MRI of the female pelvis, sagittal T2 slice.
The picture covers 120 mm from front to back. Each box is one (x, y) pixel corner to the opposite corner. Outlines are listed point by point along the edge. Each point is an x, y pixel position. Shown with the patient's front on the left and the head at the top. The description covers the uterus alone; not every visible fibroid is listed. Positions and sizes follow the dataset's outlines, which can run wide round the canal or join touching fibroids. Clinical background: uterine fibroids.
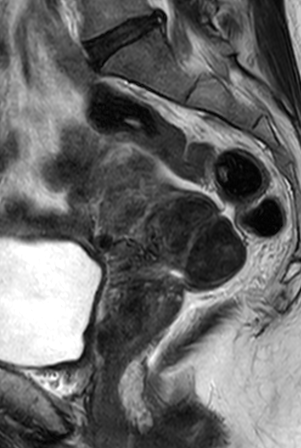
This image runs through the lateral part of the uterus, away from the endometrium. At least four fibroids are seen. Fibroid 1: 26 x 22 mm, T2 hypointense to the myometrium. Fibroid 2: 24 x 17 mm, intramural, reaching the serosa, T2 hypointense to the myometrium. Fibroid 3: 14 x 11 mm, T2 hypointense to the myometrium. Fibroid 4: 7 x 6 mm. This slice cuts fibroid 1 off-center.
Whole uterus: outline 97,144 122,144 157,162 168,183 198,192 209,208 206,219 223,222 245,248 240,265 213,280 196,279 169,262 166,307 136,341 118,349 104,338 113,270 97,251 85,215 65,196 55,167 57,156 89,158.
Fibroid 1: outline 212,220 220,220 230,228 245,248 245,259 218,279 196,279 187,273 186,263 203,226.
Fibroid 2: outline 179,201 192,201 204,204 209,208 209,214 190,230 187,240 180,249 172,251 164,245 161,218 162,212 168,206.
Fibroid 3 occupies outline 62,162 73,162 82,169 88,164 89,170 84,181 82,184 60,178 56,173 56,168.
Fibroid 4: box (96, 234) to (111, 251).